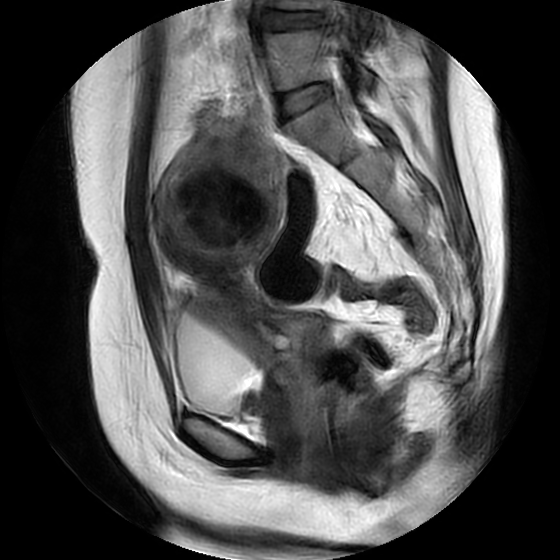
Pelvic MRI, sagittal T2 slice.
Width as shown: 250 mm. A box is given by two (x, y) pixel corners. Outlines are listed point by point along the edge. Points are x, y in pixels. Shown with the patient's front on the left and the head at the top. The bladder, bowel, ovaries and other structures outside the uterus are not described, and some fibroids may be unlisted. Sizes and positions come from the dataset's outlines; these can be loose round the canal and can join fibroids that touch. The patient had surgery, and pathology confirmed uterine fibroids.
Findings: This image runs through the cervix and its canal but beside the endometrium. There is a 4.4 x 3.4 cm intramural fibroid. It is T2 hypointense to the myometrium. An 8 mm nabothian cyst is seen.
Impression: Intramural uterine fibroid, 4.4 x 3.4 cm in this plane.